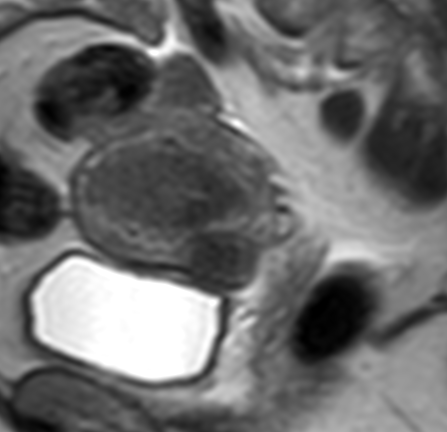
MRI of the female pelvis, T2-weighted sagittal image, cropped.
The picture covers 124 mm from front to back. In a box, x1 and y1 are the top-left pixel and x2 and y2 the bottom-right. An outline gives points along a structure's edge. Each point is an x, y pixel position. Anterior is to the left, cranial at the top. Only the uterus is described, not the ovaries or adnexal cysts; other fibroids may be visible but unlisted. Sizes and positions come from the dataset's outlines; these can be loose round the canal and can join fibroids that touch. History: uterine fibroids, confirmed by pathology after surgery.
Findings: Level: through the myometrium, at the margin of the endometrial canal. An intramural/subserosal fibroid at (229, 263) measures 1.9 x 1.5 cm. It lies mostly within the myometrium and has a subserosal part. On T2 it is hypointense relative to the myometrium.
Impression: Intramural/subserosal uterine fibroid, 1.9 x 1.5 cm in this plane.